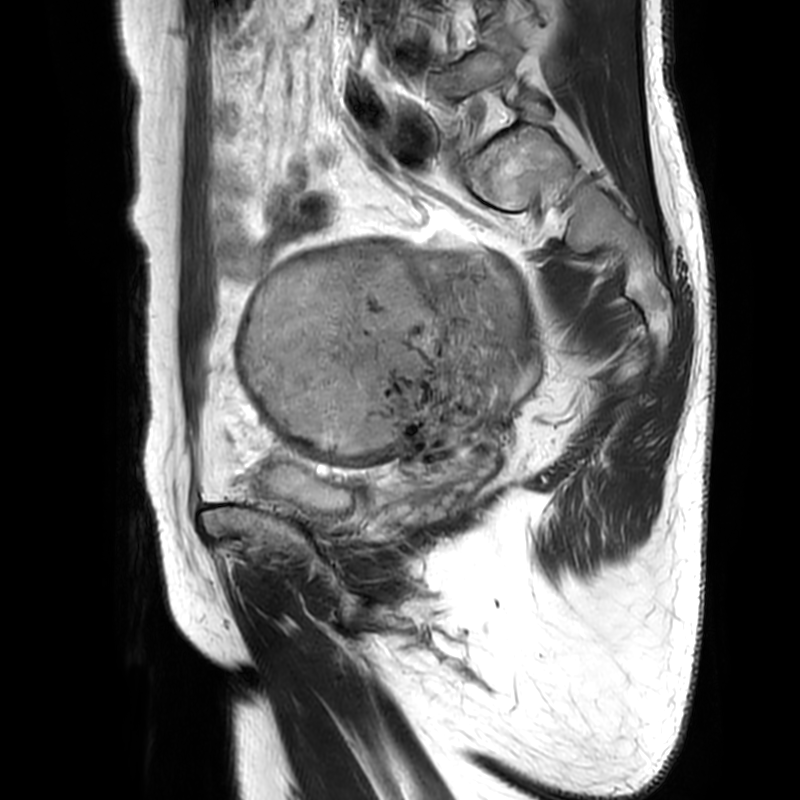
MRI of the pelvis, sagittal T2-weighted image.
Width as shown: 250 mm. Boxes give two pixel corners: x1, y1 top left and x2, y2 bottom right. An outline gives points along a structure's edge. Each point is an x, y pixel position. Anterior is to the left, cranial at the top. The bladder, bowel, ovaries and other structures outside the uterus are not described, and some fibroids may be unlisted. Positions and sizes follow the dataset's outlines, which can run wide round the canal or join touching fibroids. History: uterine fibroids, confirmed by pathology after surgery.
This image runs through the lateral part of the uterus, away from the endometrium. A 66 x 60 mm intramural/subserosal myoma is seen.